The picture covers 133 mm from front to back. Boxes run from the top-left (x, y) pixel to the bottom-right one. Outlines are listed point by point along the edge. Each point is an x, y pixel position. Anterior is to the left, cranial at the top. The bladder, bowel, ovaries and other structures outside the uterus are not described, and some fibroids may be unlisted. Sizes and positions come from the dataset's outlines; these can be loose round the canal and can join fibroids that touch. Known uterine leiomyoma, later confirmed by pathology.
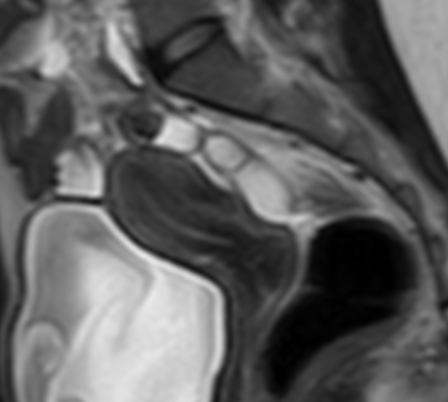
Pelvic MRI, sagittal T2-weighted image, close-up.
The plane lies along the endocervical canal and up the endometrial canal. The uterus lies anteverted. Size of the uterus in this plane: 61 x 36 mm, fibroids included. A fibroid in the posterior body just above the isthmus measures 9 x 4 mm. This slice cuts it off-center.
Whole uterus: outline 130,153 155,153 191,163 216,193 231,198 257,226 282,236 282,277 244,320 234,310 231,292 208,269 140,241 117,213 112,178 117,163.
Endometrial canal: outline 140,183 150,191 155,203 173,221 231,241 203,239 165,224 150,211.
The endocervical canal is seen at outline 246,264 251,264 259,269 262,274 262,282 267,289 267,295 264,297 262,297 262,287 259,284 259,279 257,274 249,267 246,267.
The fibroid occupies box (190, 190) to (217, 204).